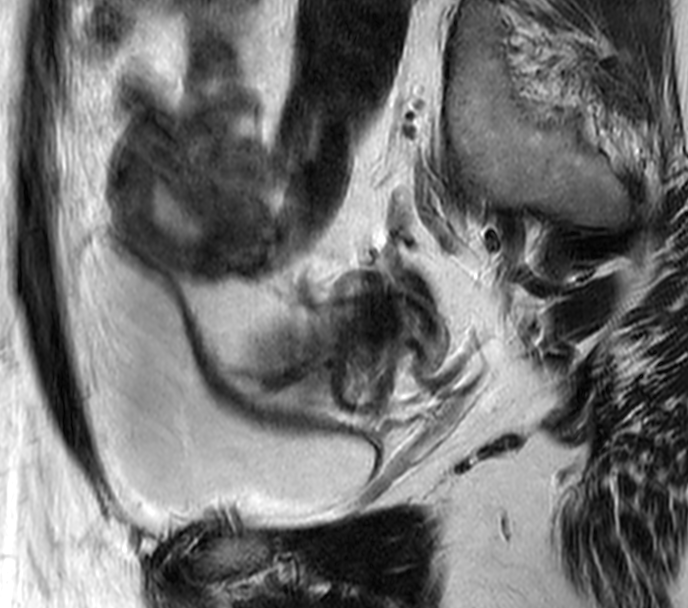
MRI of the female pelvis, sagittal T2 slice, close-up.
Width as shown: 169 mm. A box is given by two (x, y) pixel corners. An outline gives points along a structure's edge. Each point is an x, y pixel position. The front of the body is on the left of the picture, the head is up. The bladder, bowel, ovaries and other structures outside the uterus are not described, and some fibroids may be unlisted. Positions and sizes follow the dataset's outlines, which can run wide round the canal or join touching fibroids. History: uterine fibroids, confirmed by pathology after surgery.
This image runs through the endometrial canal. A 22 x 18 mm fibroid is seen. This slice cuts it off-center. It is heterogeneous on T2, with areas of lower and higher signal.
The uterus is seen at box (106, 109)-(275, 278).
The endometrium occupies outline (155, 179) (163, 184) (174, 208) (196, 230) (190, 242) (184, 244) (174, 238) (157, 217) (153, 202).
The fibroid occupies box (353, 270)-(434, 345).